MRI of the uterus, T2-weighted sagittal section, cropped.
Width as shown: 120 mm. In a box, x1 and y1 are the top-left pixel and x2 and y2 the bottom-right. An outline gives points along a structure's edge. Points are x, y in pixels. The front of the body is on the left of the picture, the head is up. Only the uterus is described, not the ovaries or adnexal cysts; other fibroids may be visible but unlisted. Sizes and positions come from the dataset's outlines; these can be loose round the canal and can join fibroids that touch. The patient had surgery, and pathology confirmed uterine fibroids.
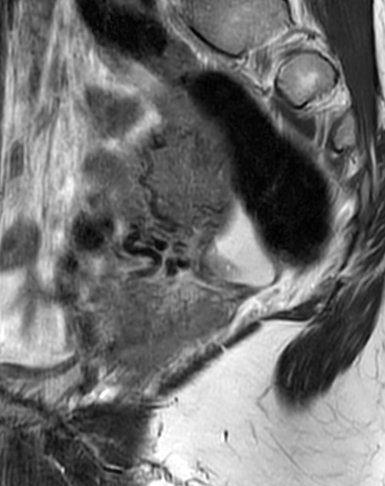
The plane lies through the lateral part of the uterus, away from the endometrium.
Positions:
- Whole uterus: outline 156,124 202,128 220,143 233,208 228,232 177,235 134,226 117,211 118,150